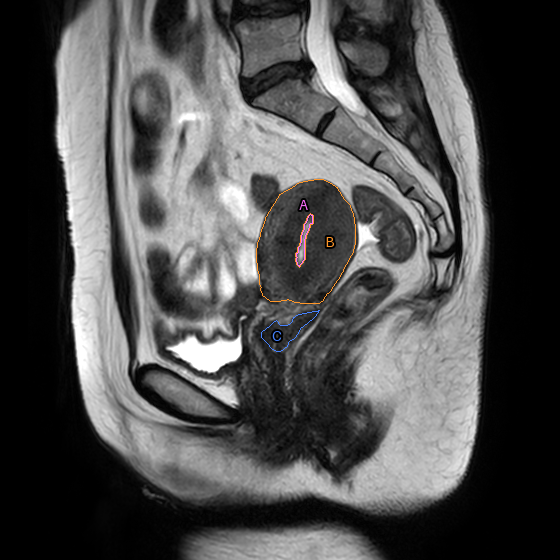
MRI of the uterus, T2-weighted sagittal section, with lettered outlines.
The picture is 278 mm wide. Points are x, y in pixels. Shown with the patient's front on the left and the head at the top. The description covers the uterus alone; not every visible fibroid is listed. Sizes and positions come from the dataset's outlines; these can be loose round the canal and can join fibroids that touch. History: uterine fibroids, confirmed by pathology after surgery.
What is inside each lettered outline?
A: endometrium
B: myometrium
C: myometrium
Level: through the endometrial canal. The endometrium is about 4 mm thick on this image.